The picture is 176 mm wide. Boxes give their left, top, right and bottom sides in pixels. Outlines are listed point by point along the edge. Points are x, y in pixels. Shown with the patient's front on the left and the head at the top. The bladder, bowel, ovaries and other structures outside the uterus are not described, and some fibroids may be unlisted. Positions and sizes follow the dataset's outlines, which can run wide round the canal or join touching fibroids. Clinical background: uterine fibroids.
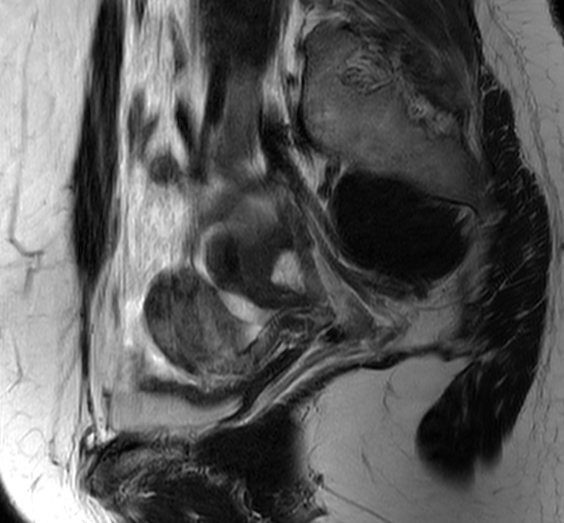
MRI of the pelvis, T2-weighted sagittal image.
Level: through the lateral part of the uterus.
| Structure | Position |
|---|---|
| uterus | outline (169, 266) (194, 271) (244, 330) (240, 355) (232, 364) (217, 371) (185, 369) (160, 347) (149, 329) (143, 299) (151, 278) |